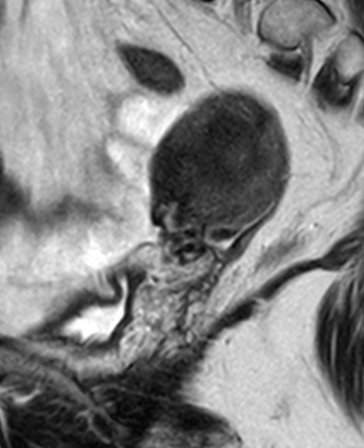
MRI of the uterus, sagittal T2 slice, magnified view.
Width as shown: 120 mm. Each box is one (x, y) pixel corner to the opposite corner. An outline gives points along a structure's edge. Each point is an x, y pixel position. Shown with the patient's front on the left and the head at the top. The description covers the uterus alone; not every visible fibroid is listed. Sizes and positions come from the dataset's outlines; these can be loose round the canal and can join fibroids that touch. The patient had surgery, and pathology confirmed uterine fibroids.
Findings: Level: through the lateral part of the uterus, away from the endometrium. A 2.5 x 1.6 cm intramural leiomyoma is seen at (232, 140). It is T2 hypointense to the myometrium.
Impression: Intramural uterine leiomyoma, 2.5 x 1.6 cm in this plane.